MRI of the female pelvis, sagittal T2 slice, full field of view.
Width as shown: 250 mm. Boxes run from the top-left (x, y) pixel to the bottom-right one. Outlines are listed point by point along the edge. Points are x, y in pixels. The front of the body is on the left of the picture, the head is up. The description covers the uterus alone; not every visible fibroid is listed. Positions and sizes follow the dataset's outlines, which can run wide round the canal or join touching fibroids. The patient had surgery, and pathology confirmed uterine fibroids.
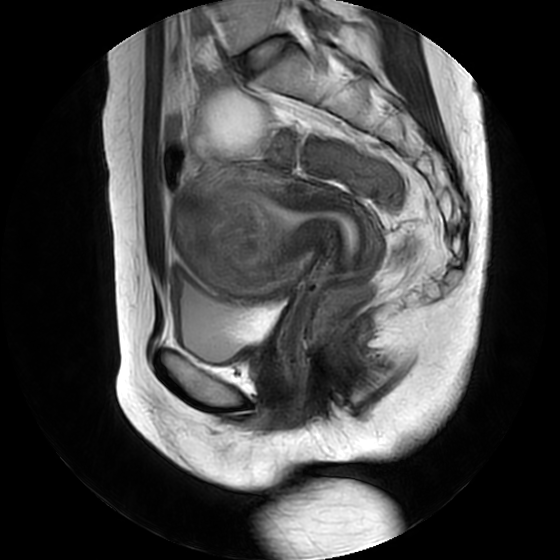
Level: along the endocervical canal and up the endometrial canal. Anteverted uterus. Size of the uterus in this plane: 94 x 60 mm, fibroids included. At least three fibroids are seen. Fibroid 1 at (245, 233): 32 x 29 mm, T2 isointense to the myometrium. Fibroid 2 at (184, 199): 15 x 6 mm, in the posterior fundus, T2 hypointense to the myometrium. Fibroid 3 at (295, 187): 10 x 5 mm, intramural, in the posterior body just above the isthmus. Fibroid 1 is larger on neighboring slices.